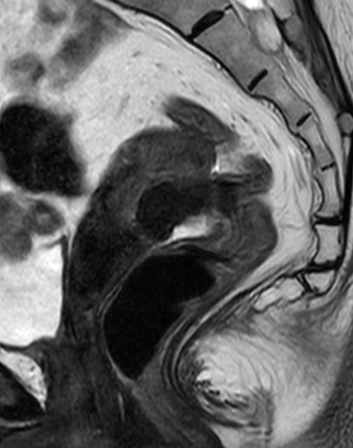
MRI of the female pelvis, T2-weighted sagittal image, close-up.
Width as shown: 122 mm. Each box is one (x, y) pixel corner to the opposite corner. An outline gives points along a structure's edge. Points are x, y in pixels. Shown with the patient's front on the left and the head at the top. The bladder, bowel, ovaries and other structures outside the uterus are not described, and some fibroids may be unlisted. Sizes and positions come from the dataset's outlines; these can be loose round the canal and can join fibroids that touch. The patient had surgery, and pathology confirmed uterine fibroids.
Level: through the myometrium, with the endometrium out of plane. An intramural/subserosal fibroid at (161, 207) measures 2.8 x 1.9 cm. On T2 it is hypointense relative to the myometrium.